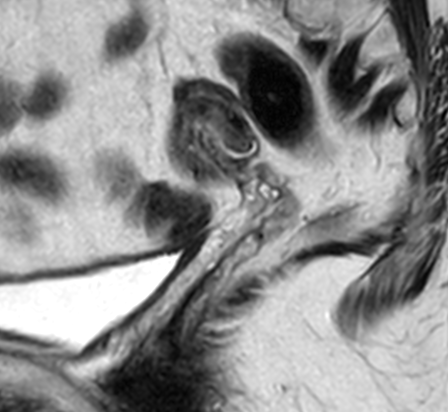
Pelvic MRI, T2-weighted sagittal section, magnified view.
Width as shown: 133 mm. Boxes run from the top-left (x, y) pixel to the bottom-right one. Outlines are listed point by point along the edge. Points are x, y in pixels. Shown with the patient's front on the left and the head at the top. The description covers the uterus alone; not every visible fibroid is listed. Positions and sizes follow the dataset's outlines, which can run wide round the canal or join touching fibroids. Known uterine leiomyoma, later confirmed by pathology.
Level: through the lateral part of the uterus.
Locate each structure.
The uterus occupies outline 189,82 226,91 243,111 258,153 251,171 231,184 206,184 183,174 168,148 178,89.